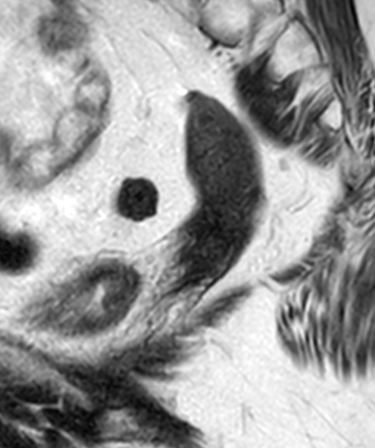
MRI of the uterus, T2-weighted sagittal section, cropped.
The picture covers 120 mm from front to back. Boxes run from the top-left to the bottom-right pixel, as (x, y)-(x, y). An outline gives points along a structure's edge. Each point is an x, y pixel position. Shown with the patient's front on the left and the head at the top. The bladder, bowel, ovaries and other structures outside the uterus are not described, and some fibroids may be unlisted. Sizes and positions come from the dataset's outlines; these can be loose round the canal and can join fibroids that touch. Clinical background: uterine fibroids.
This image runs through the myometrium, with the endometrium out of plane. There is a 7 x 6 mm intramural myoma.
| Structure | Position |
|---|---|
| whole uterus | outline (198, 94) (216, 100) (252, 139) (258, 154) (257, 209) (238, 246) (224, 257) (199, 255) (187, 240) (199, 202) (187, 168) (188, 121) |
| myoma | box (199, 112)-(217, 131) |